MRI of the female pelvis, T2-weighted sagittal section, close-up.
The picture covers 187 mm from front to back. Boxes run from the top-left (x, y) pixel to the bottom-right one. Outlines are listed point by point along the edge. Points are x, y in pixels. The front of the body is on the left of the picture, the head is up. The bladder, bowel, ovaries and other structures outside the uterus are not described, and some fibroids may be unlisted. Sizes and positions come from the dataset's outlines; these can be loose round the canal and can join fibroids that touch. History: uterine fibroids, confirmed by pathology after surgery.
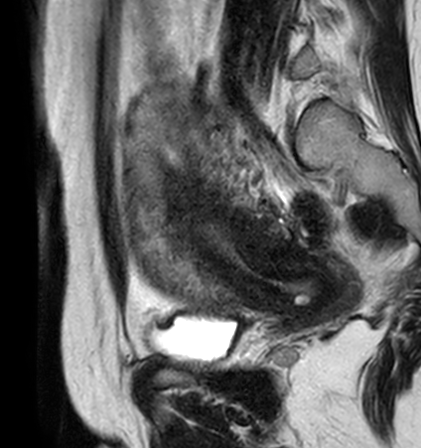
The slice passes through the endometrial canal. The endometrium is about 6 mm thick on this image. A 7 mm nabothian cyst is seen.
Uterus: outline 182,79 231,108 242,138 300,236 351,272 353,283 342,298 315,314 256,313 187,301 143,280 120,195 122,126 132,97 143,85.
The endometrial and endocervical canal occupies outline 210,223 216,224 221,230 231,247 252,271 274,280 297,281 302,279 316,279 319,283 318,292 311,298 306,294 298,294 294,298 294,295 282,291 278,285 245,270 215,247 210,238.
The endometrium occupies box (167, 146) to (180, 165).
The nabothian cyst is seen at box (295, 295) to (309, 306).